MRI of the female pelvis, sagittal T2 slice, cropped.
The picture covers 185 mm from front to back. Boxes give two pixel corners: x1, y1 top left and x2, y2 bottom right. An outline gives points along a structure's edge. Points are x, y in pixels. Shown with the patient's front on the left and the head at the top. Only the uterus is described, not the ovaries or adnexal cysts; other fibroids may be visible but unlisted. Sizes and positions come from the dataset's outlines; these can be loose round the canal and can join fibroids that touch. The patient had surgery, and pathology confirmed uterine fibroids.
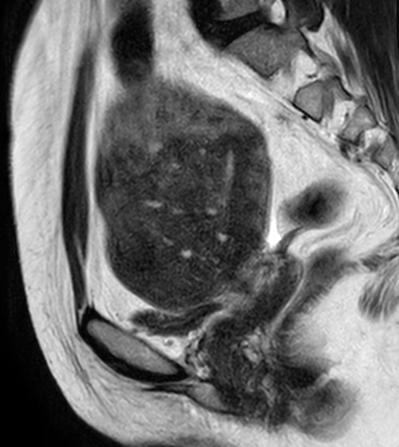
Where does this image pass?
The slice passes through the endometrial canal.
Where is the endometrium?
Box x1=226 y1=151 x2=232 y2=191.
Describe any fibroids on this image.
At least three leiomyomas are seen. Leiomyoma 1 at (168, 254): 5.5 x 4.7 cm, intramural/subserosal, in the anterior body. Leiomyoma 2 at (179, 169): 2.5 x 2.5 cm, intramural, high in the anterior body, near the fundus, T2 isointense to the myometrium. Leiomyoma 3 at (125, 158): 2.6 x 2.1 cm, intramural, T2 isointense to the myometrium. Leiomyoma 1 lies mostly within the myometrium and has a subserosal part. Leiomyoma 1 lies 15 mm from the endometrium.